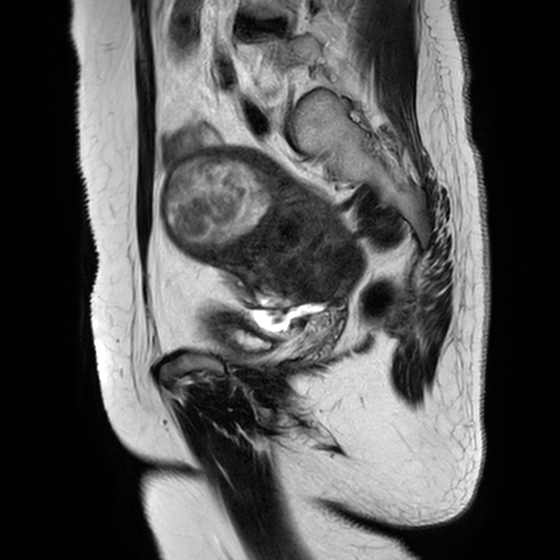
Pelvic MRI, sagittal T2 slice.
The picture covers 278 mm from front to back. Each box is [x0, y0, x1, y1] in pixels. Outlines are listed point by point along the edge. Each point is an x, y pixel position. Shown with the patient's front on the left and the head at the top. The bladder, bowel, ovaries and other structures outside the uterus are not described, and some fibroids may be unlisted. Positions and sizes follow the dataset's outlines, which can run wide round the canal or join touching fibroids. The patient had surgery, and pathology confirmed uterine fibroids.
This image runs through the lateral part of the uterus. Three leiomyomas are recorded on this image. Leiomyoma 1: 54 x 46 mm, intramural, reaching the serosa, heterogeneous T2 signal. Leiomyoma 2: 18 x 16 mm, intramural, T2 hypointense to the myometrium. Leiomyoma 3: 18 x 13 mm, intramural, T2 hypointense to the myometrium.
[{"name": "uterus with any fibroids", "at": "outline 223,147 258,150 337,215 361,256 359,278 339,302 299,300 284,309 260,307 234,273 192,255 172,240 158,204 167,171 191,153"}, {"name": "leiomyoma 1", "at": "outline 199,157 243,163 262,174 271,188 262,219 223,246 199,246 177,238 165,209 174,169"}, {"name": "leiomyoma 2", "at": "outline 295,211 301,211 304,217 300,241 297,245 279,240 276,235 277,221 282,216"}, {"name": "leiomyoma 3", "at": "outline 341,243 350,245 357,254 357,270 348,277 337,274 334,269 332,252"}]